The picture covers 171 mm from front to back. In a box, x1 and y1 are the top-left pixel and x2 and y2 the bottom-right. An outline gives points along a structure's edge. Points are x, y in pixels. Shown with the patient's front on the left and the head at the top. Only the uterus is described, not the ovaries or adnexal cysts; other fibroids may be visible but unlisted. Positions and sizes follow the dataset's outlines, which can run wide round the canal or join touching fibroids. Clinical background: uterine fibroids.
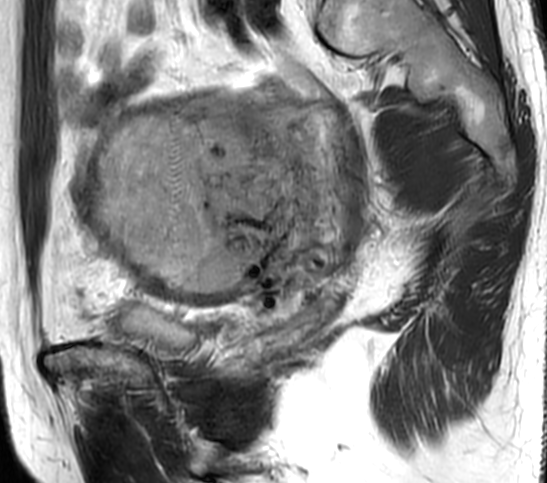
Pelvic MRI, T2-weighted sagittal image, cropped.
Findings: The plane lies through the lateral part of the uterus, away from the endometrium. A 64 x 58 mm fibroid is seen.
Impression: Uterine fibroid, 64 x 58 mm in this plane.